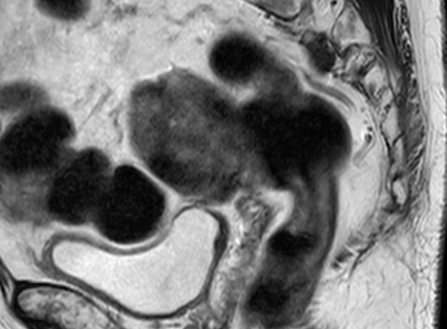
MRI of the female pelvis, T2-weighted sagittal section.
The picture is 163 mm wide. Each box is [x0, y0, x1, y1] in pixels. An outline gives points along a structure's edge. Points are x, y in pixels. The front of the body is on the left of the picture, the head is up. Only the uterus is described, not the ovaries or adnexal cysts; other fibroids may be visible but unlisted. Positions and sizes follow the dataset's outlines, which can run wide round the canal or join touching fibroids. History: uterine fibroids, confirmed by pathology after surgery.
The slice passes through the lateral part of the uterus. Three leiomyomas are recorded on this image. Leiomyoma 1: 2.2 x 1.8 cm, T2 isointense to the myometrium. Leiomyoma 2: 9 x 8 mm, intramural/subserosal, T2 hypointense to the myometrium. Leiomyoma 3: 8 x 6 mm, intramural.
The uterus is seen at outline 169,72 202,79 236,105 246,164 240,185 224,200 184,196 151,170 132,141 133,91.
Leiomyoma 1 occupies outline 174,101 197,104 209,120 210,140 208,147 198,155 186,156 174,151 161,131 161,112 168,104.
Leiomyoma 2 is seen at box [149, 152, 169, 176].
Leiomyoma 3 occupies box [212, 98, 228, 116].